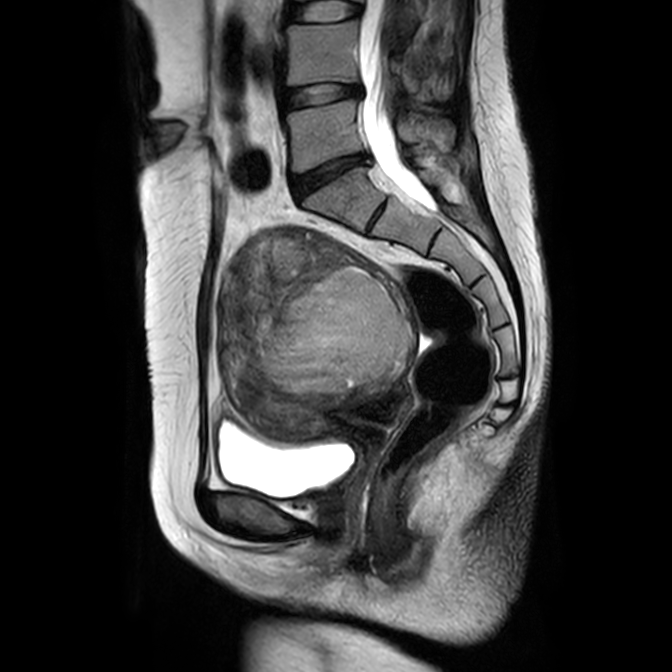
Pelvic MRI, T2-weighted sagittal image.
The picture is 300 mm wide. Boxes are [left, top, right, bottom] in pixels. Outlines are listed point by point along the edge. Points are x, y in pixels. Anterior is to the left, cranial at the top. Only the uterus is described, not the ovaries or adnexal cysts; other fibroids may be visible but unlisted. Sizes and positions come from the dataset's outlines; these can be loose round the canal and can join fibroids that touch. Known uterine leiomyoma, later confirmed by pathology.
Findings: The plane lies through the cervix and its canal but beside the endometrium. A leiomyoma measures 88 x 68 mm. It is of intermediate signal on T2.
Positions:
- Whole uterus: outline 284,224 344,240 389,274 415,309 418,343 406,378 409,391 370,459 346,438 275,441 252,428 228,402 217,354 223,276 230,257 253,230
- Endocervical canal: outline 331,410 352,410 357,413 359,418 375,424 376,426 389,426 390,430 382,432 368,427 358,427 356,424 352,423 346,424 340,419 331,417 329,415
- Leiomyoma: outline 267,236 303,239 317,258 289,288 281,317 295,297 343,264 363,267 398,303 407,354 389,386 364,395 321,396 290,394 266,384 254,350 258,307 247,268 253,246
Impression: Uterine leiomyoma, 88 x 68 mm in this plane.